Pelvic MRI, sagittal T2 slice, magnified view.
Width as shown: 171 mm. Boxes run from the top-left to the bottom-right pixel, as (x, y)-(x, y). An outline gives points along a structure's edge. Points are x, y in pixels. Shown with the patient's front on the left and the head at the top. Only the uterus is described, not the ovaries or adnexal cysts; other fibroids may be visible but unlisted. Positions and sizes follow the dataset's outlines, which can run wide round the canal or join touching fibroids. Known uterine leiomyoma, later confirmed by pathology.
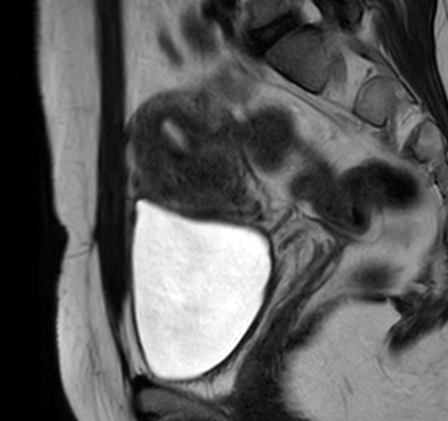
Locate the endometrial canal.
Box (161, 119)-(187, 150).
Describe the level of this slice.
The plane lies through the endometrial canal.